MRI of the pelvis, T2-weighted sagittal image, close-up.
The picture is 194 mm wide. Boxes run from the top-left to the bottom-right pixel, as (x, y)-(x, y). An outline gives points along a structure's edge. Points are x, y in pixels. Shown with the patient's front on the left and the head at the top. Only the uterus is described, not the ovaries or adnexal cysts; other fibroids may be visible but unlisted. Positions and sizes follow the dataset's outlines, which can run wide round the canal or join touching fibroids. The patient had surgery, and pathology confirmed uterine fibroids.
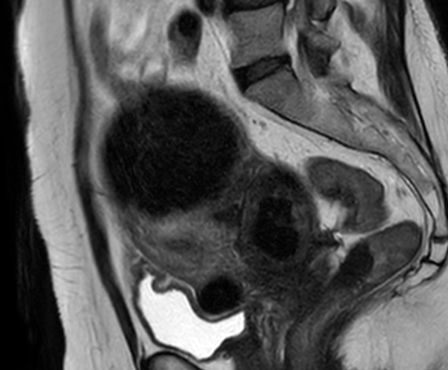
The plane lies through the body of the uterus and its endometrium. At least three fibroids are seen. Fibroid 1 at (172, 155): 62 x 53 mm, in the posterior body and fundus. Fibroid 2 at (275, 229): 46 x 44 mm, intramural, low in the posterior body, near the isthmus, reaching the serosa. Fibroid 3 at (222, 294): 20 x 17 mm, intramural/subserosal, in the anterior body just above the isthmus. All are hypointense to the myometrium on T2. This slice cuts fibroid 1 off-center.